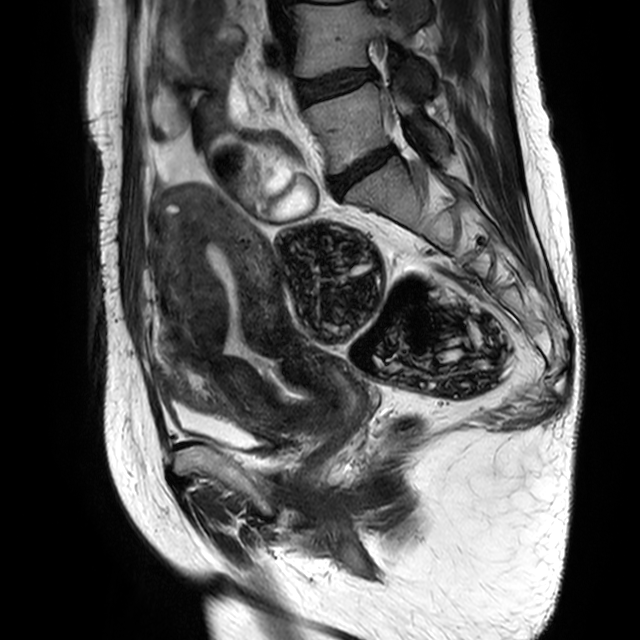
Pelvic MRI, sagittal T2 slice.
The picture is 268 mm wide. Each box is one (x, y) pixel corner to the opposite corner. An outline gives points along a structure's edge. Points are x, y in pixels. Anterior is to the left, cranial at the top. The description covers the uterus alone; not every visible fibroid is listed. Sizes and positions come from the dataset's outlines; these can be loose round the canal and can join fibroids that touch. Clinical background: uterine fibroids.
The slice passes through the body of the uterus and its endometrium. A 1.5 x 1.3 cm myoma is seen in the anterior uterine body. It is larger on neighboring slices. It is T2 isointense to the myometrium. The endometrium is about 7 mm thick on this image.
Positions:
- Uterus with any fibroids: outline 186,182 215,188 269,241 281,293 296,326 332,356 334,374 349,394 341,423 317,432 262,424 242,413 210,376 162,357 157,292 148,262 148,207 161,190
- Endometrial and endocervical canal: outline 210,243 222,252 234,279 244,342 253,353 267,359 280,360 278,368 286,382 293,387 299,387 309,392 313,399 302,401 286,399 276,386 264,380 249,361 223,351 230,318 231,300 226,286 210,264 206,252
- Myoma: outline 170,324 181,326 184,329 192,345 192,349 188,353 169,353 162,347 160,339 161,332